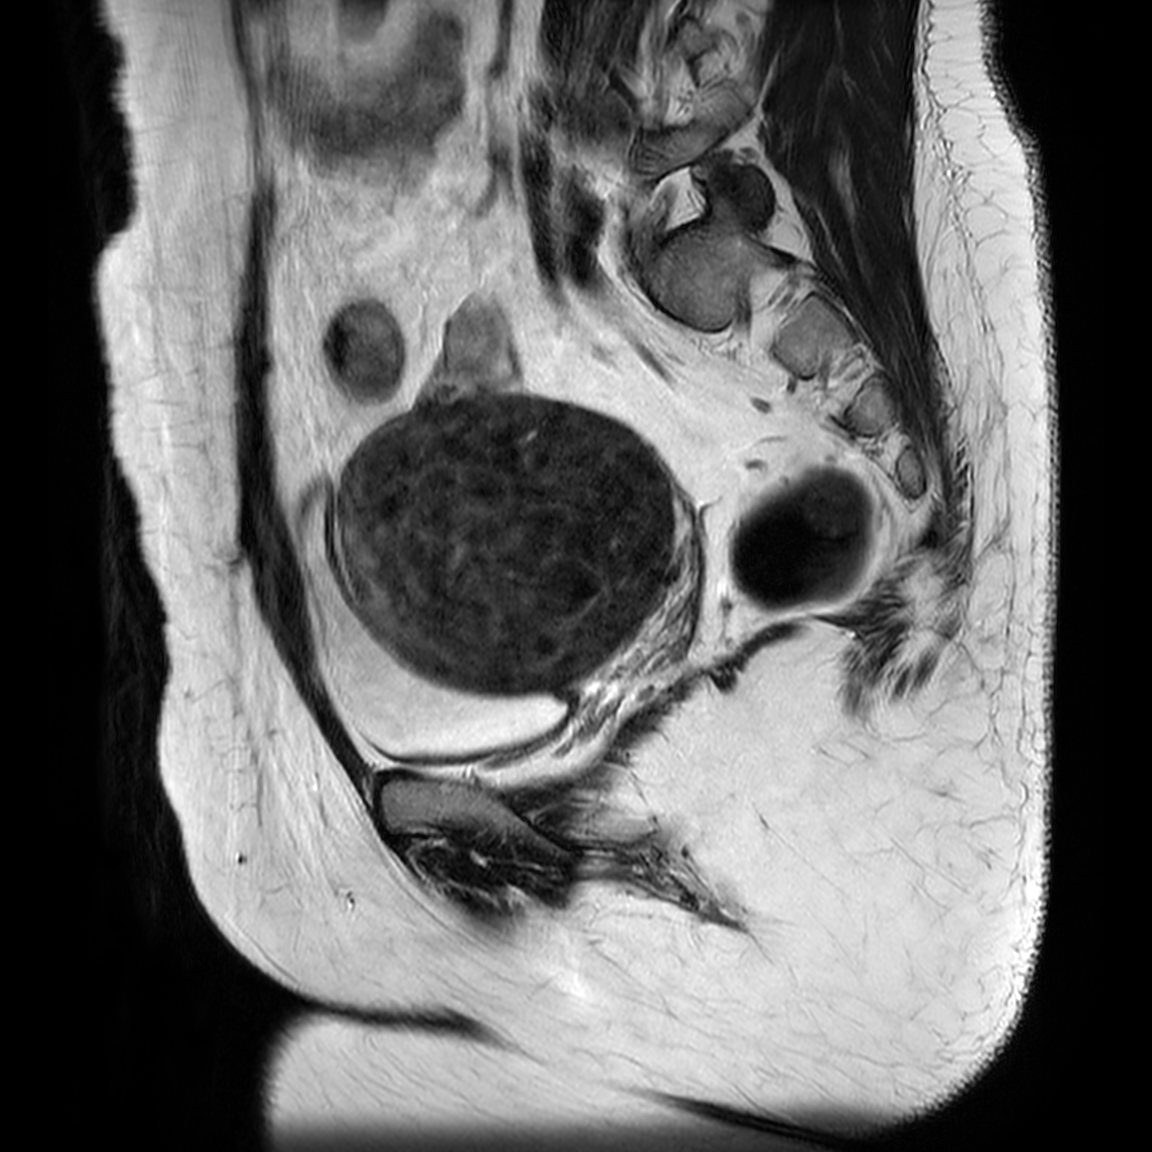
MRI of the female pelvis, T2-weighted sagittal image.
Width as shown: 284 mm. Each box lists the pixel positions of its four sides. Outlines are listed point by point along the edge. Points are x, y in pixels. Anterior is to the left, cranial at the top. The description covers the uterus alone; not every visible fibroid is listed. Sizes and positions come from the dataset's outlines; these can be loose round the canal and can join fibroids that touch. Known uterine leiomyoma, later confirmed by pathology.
This image runs through fibroid tissue at the edge of the uterus. There is an 84 x 75 mm leiomyoma. On T2 it is hypointense relative to the myometrium.
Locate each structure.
The leiomyoma is seen at box left=341, top=398, right=674, bottom=692.